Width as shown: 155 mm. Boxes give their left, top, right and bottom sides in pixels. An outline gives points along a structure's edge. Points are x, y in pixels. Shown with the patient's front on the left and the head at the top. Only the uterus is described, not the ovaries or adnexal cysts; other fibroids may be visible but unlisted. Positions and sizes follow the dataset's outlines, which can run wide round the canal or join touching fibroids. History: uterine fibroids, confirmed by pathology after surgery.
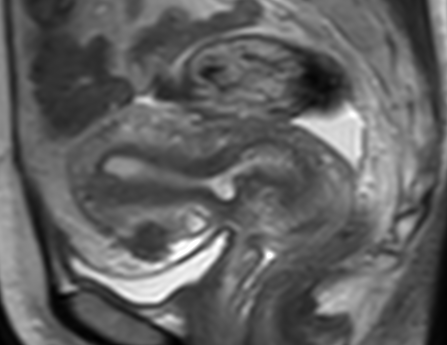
MRI of the female pelvis, sagittal T2 slice.
The slice passes through the body of the uterus and its endometrium. A myoma in the anterior body measures 17 x 15 mm. On T2 it is hypointense relative to the myometrium. The endometrium is about 7 mm thick on this image.
The whole uterus is seen at box left=69, top=106, right=346, bottom=261.
The endometrial and endocervical canal is seen at outline (263, 144) (287, 150) (300, 174) (300, 183) (270, 174) (261, 168) (248, 168) (233, 174) (233, 196) (224, 198) (204, 185) (174, 187) (152, 176) (124, 178) (113, 170) (105, 170) (105, 163) (113, 157) (129, 157) (185, 178) (202, 181) (226, 172) (254, 146).
Myoma: box left=126, top=221, right=170, bottom=261.